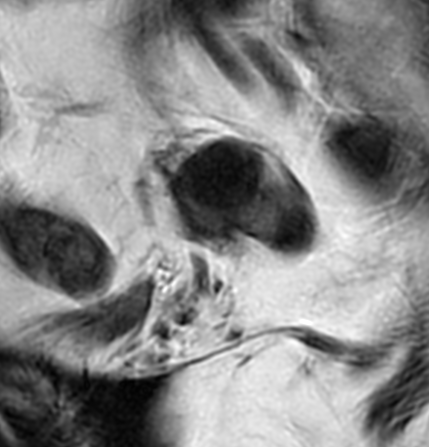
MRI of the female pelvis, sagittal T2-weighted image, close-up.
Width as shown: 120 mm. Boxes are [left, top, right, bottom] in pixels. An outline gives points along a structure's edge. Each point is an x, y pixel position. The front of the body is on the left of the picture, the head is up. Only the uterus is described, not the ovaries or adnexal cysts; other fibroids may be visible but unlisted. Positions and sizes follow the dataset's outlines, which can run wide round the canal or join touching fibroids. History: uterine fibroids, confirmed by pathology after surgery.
The slice passes through the lateral part of the uterus. There is a 20 x 18 mm leiomyoma. It is larger on neighboring slices. It is hypointense to the myometrium on T2.
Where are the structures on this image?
Uterus with any fibroids: box [170, 143, 265, 249].
The leiomyoma occupies box [182, 143, 254, 204].